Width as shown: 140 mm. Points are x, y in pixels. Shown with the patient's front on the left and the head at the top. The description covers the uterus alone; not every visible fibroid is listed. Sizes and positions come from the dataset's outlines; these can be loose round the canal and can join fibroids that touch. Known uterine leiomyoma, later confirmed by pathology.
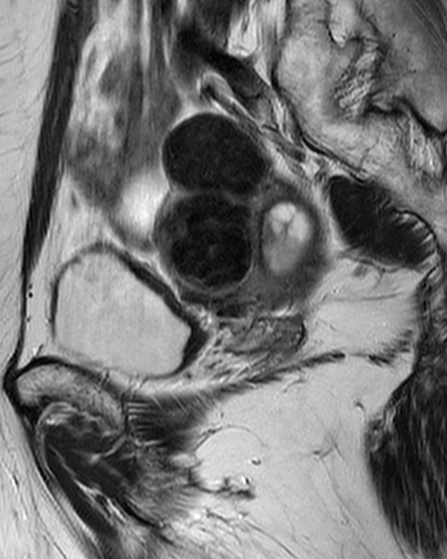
Pelvic MRI, T2-weighted sagittal section, cropped.
The slice passes through the body of the uterus and its endometrium. At least two fibroids are seen. Fibroid 1: 3.2 x 3.1 cm, in the anterior body just above the isthmus. Fibroid 2: 3.5 x 2.5 cm, at the anterior fundus. Both are T2 hypointense to the myometrium.
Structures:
- Myometrium: (260, 293)
- Endometrial canal: (285, 235)
- Fibroid 1: (209, 248)
- Fibroid 2: (206, 152)